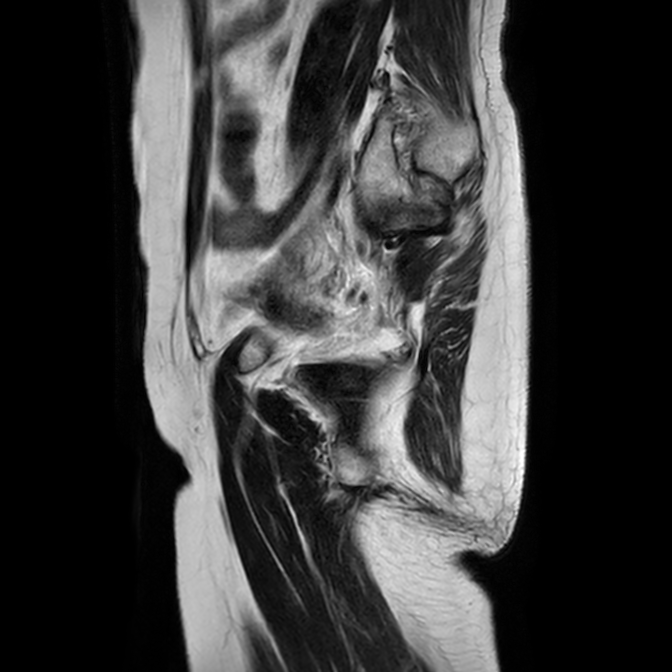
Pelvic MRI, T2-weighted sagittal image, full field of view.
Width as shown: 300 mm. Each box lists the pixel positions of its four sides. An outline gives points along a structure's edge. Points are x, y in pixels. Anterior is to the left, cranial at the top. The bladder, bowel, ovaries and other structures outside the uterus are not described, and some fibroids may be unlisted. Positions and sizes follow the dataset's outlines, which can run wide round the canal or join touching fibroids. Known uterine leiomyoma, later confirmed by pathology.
Level: through the lateral part of the uterus, away from the endometrium.
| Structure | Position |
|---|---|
| whole uterus | outline (263, 293) (292, 294) (312, 301) (325, 309) (328, 322) (319, 328) (298, 328) (281, 323) (254, 306) (254, 299) |